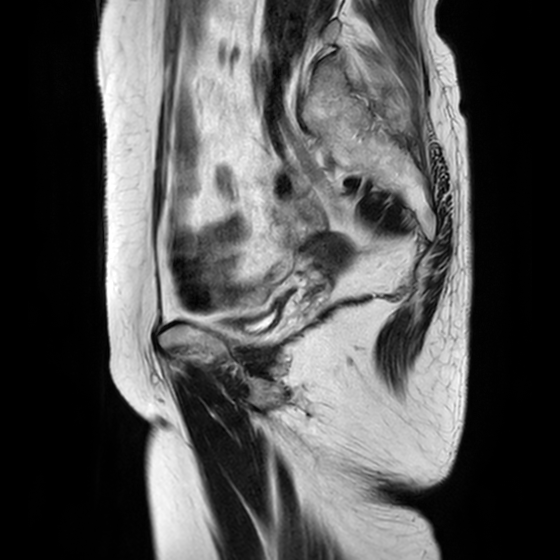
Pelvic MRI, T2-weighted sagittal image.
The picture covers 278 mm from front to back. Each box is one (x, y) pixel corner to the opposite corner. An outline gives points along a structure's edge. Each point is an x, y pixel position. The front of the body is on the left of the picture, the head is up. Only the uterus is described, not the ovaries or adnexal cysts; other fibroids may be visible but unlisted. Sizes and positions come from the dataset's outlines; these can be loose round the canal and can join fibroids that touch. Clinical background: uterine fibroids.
The slice passes through the lateral part of the uterus.
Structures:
- Whole uterus: outline 328,231 347,237 356,253 351,263 333,278 321,274 308,257 298,253 310,240